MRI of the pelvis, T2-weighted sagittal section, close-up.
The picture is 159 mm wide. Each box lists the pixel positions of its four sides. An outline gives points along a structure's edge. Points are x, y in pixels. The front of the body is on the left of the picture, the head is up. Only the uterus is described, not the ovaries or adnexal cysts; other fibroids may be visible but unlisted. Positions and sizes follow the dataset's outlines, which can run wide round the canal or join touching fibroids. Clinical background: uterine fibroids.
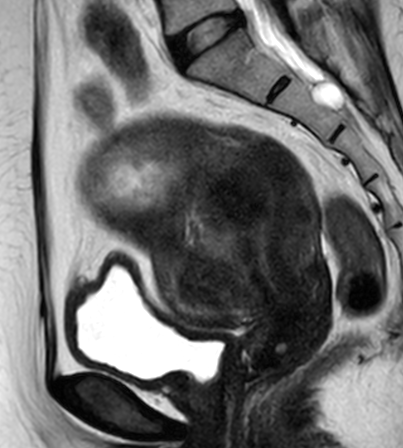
The plane lies through the body of the uterus and its endometrium. This slice shows at least five fibroids. Fibroid 1: 47 x 34 mm, intramural, reaching the serosa, heterogeneous T2 signal. Fibroid 2: 30 x 28 mm, in the anterior fundus. Fibroid 3: 38 x 22 mm, in the anterior body. Fibroid 4: 9 x 8 mm, intramural, at the posterior fundus. Fibroid 5: 9 x 6 mm, intramural/subserosal, at the posterior isthmus. A 5 mm nabothian cyst is seen.
Uterus with any fibroids: outline (150, 115) (237, 125) (276, 141) (304, 168) (313, 183) (327, 289) (324, 333) (307, 358) (259, 371) (245, 366) (242, 351) (252, 329) (188, 322) (164, 300) (148, 254) (81, 196) (77, 165) (83, 150).
Endometrial canal: outline (265, 225) (267, 226) (265, 255) (269, 262) (270, 279) (274, 285) (271, 285) (266, 278) (257, 252) (259, 233).
Fibroid 1 is seen at outline (143, 135) (168, 135) (194, 146) (199, 159) (196, 186) (183, 207) (145, 223) (120, 223) (102, 215) (87, 191) (88, 160) (101, 148).
Fibroid 2 is seen at outline (241, 165) (255, 170) (264, 180) (266, 213) (260, 222) (241, 231) (206, 226) (197, 203) (199, 184) (212, 174).
Fibroid 3 lies at outline (193, 254) (222, 257) (231, 261) (264, 291) (264, 302) (254, 308) (193, 305) (186, 303) (178, 290) (174, 270) (182, 260).
Fibroid 4 occupies box left=293, top=204, right=312, bottom=222.
Fibroid 5 is seen at box left=305, top=264, right=324, bottom=279.
The nabothian cyst lies at box left=275, top=343, right=285, bottom=352.